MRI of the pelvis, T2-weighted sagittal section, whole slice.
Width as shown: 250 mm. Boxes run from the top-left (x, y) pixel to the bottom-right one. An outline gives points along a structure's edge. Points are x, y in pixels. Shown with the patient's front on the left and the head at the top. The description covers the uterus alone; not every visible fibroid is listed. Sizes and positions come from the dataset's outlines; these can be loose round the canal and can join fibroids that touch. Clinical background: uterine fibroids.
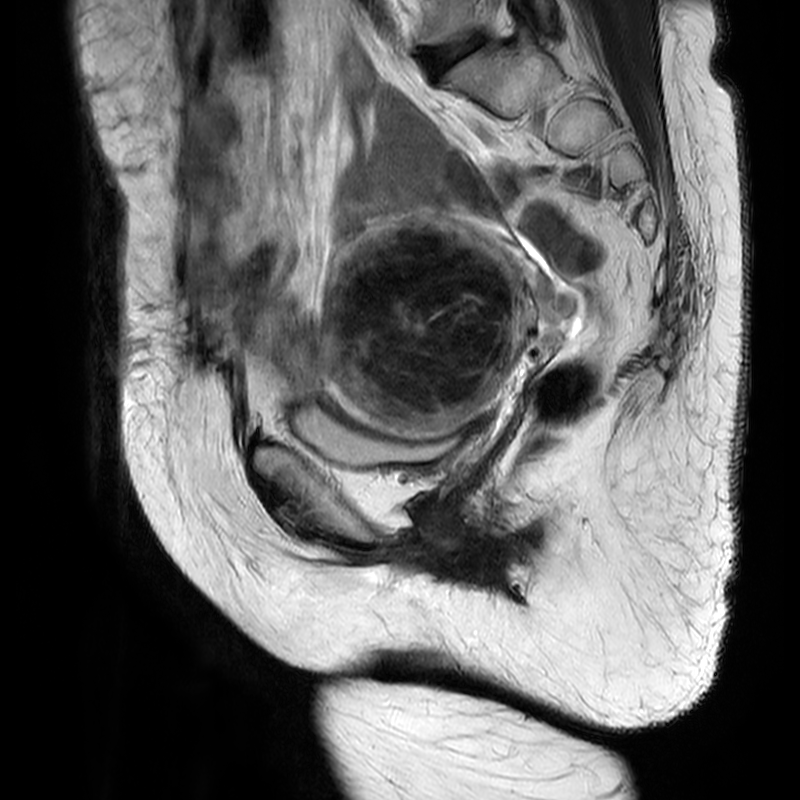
Level: through the lateral part of the uterus, away from the endometrium. A leiomyoma measures 61 x 56 mm. On T2 it is hypointense relative to the myometrium.
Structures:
- Uterus with any fibroids: box (318, 209) to (537, 428)
- Leiomyoma: box (332, 223) to (510, 415)